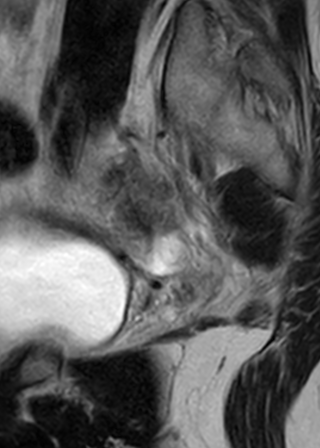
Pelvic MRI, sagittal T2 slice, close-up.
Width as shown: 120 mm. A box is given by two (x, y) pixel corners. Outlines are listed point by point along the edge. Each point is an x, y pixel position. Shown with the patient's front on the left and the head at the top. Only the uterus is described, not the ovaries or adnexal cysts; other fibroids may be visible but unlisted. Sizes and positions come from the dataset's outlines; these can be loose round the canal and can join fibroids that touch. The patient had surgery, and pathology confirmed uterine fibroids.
The plane lies through the lateral part of the uterus, away from the endometrium.
[{"name": "uterus with any fibroids", "at": "outline (118, 166) (149, 167) (175, 174) (190, 197) (184, 219) (159, 231) (134, 225) (110, 204) (109, 175)"}]